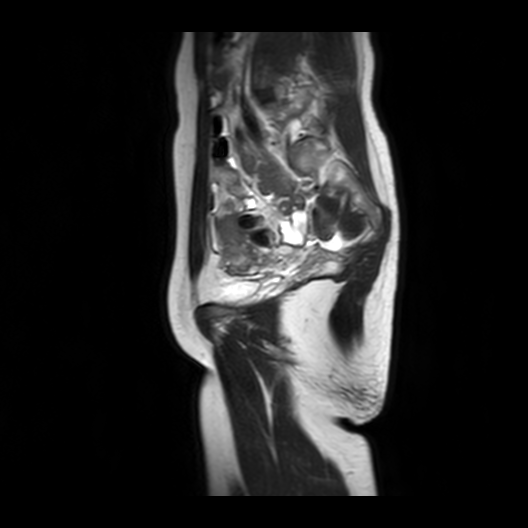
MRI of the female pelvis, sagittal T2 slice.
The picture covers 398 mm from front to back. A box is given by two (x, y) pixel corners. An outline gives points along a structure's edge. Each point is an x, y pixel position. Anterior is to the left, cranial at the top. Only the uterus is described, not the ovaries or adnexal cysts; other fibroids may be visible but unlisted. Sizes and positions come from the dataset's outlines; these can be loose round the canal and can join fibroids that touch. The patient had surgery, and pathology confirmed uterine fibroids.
The slice passes through the lateral part of the uterus, away from the endometrium.
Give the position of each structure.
The whole uterus lies at box (220, 244)-(257, 271).